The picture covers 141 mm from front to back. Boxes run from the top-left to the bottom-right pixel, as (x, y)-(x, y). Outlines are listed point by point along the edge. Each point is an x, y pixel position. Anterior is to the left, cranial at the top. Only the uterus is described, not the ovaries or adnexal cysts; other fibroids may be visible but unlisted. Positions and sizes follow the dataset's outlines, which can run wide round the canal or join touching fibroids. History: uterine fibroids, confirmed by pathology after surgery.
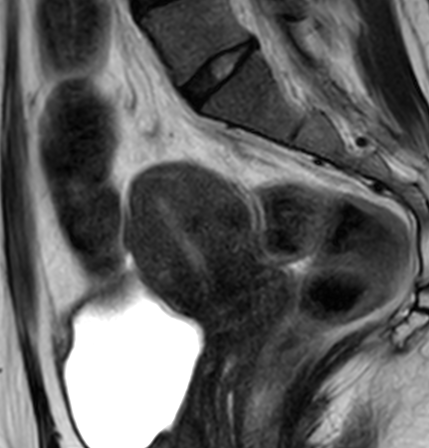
MRI of the female pelvis, T2-weighted sagittal image, close-up.
The plane lies through the body of the uterus and its endometrium. This slice shows at least two fibroids. Fibroid 1 at (230, 214): 1.2 x 0.9 cm, intramural, in the posterior uterine body. Fibroid 2 at (196, 220): 8 x 5 mm.